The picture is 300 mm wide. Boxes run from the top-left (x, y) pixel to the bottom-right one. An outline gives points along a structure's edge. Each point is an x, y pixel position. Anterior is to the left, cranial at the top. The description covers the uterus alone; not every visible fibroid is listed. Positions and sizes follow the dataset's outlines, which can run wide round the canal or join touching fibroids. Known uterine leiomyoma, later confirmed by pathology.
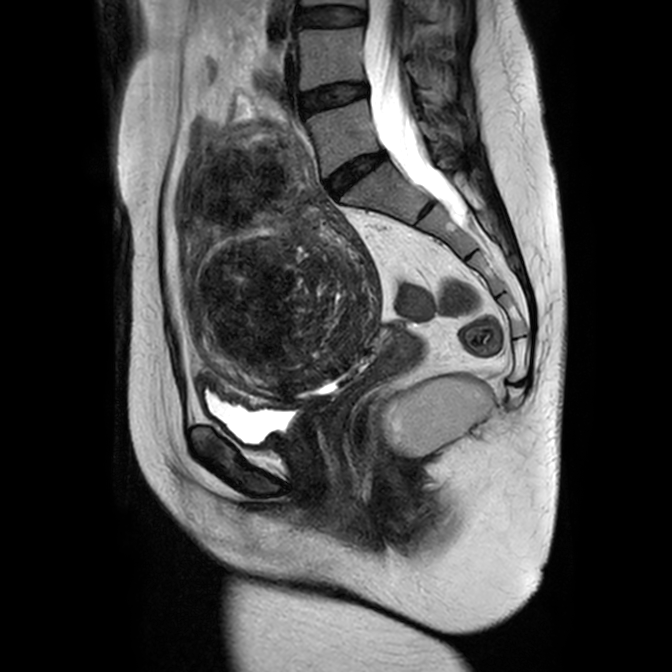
MRI of the pelvis, T2-weighted sagittal image, whole slice.
The plane lies through the lateral part of the uterus. At least two fibroids are seen. Fibroid 1: 71 x 63 mm, heterogeneous T2 signal. Fibroid 2: 46 x 34 mm, T2 hypointense to the myometrium.
Structures:
- Uterus with any fibroids: box (176, 119) to (384, 395)
- Fibroid 1: box (198, 233) to (349, 370)
- Fibroid 2: box (188, 149) to (288, 227)